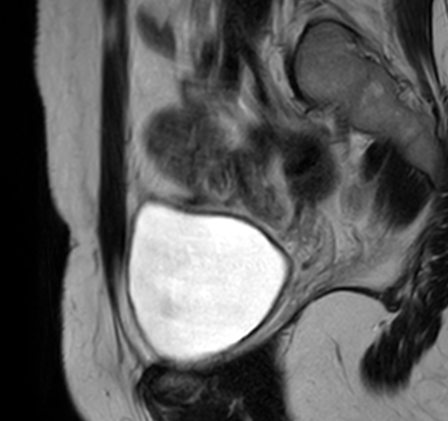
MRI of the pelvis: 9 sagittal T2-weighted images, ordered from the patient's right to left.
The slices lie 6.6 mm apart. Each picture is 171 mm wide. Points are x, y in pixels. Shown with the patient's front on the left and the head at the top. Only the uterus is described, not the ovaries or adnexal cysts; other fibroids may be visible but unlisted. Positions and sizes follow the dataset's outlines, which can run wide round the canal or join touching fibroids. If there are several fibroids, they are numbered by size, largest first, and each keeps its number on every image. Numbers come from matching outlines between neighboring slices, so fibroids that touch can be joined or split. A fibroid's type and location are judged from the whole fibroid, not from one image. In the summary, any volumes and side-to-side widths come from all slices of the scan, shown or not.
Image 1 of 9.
The slice passes through the right lateral part of the uterus. Points: myometrium (185, 147).
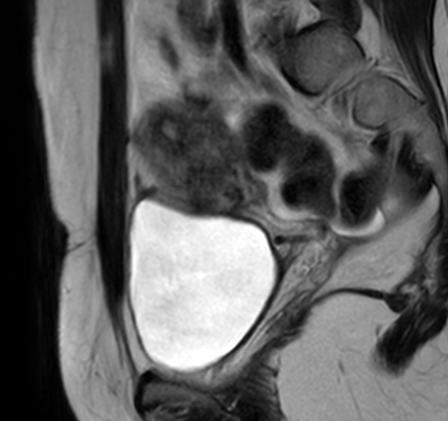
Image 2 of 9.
The slice passes through the myometrium, at the margin of the endometrial canal. Points: myometrium (200, 165), endometrial canal (169, 129).
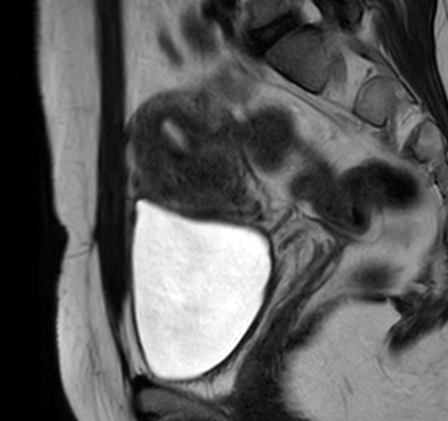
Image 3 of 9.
This image runs through the endometrial canal. Points: myometrium (209, 174), endometrial canal (173, 130).
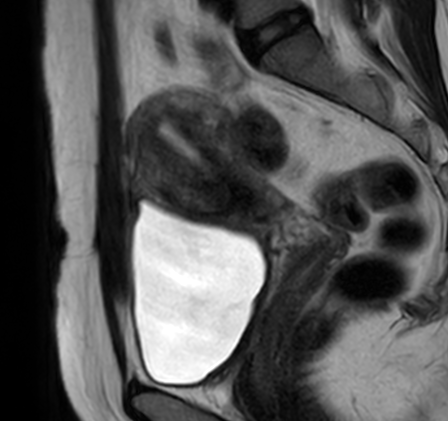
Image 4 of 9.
The slice passes through the endometrial canal. At least one fibroid is seen. Fibroid 2: 21 x 15 mm, in the anterior uterine body. Points: myometrium (204, 122), endometrial canal (168, 129), fibroid 2 (203, 194).
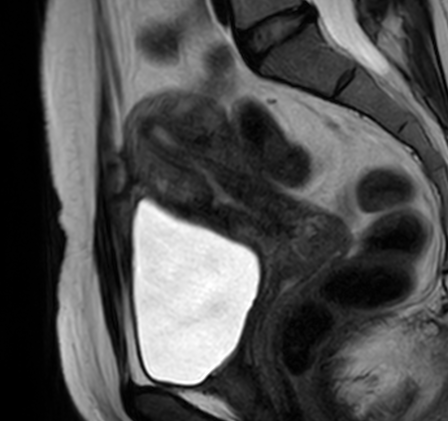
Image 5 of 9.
This image runs through the body of the uterus and its endometrium. This slice shows at least three fibroids. Fibroid 2: 19 x 14 mm, in the anterior body. Fibroid 3: 21 x 14 mm, intramural/subserosal, T2 isointense to the myometrium. Fibroid 4: 18 x 14 mm, intramural, in the posterior body, T2 isointense to the myometrium. Points: myometrium (274, 220), endometrial canal (part 1) (220, 196), endometrial canal (part 2) (160, 133), fibroid 2 (187, 194), fibroid 3 (321, 233), fibroid 4 (209, 129).
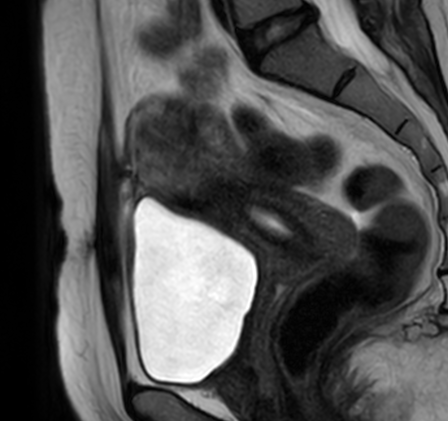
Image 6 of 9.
The slice passes through the endocervical canal and the edge of the endometrial canal. At least three fibroids are seen. Fibroid 1: 21 x 17 mm, intramural, reaching the serosa, T2 hypointense to the myometrium. Fibroid 3: 16 x 13 mm, intramural/subserosal. Fibroid 4: 16 x 10 mm, intramural, in the posterior body. Points: myometrium (173, 172), endocervical canal (268, 220), endometrial canal (152, 130), fibroid 1 (218, 196), fibroid 3 (331, 229), fibroid 4 (211, 126).
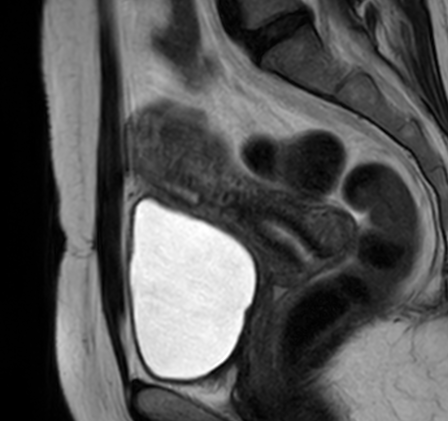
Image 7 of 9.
The plane lies through the cervix and its canal but beside the endometrium. One fibroid is recorded on this image. Fibroid 3: 18 x 13 mm, intramural/subserosal, T2 isointense to the myometrium. Fibroid 3 bulges the serosal contour. Points: myometrium (178, 155), endocervical canal (273, 229), fibroid 3 (331, 227).
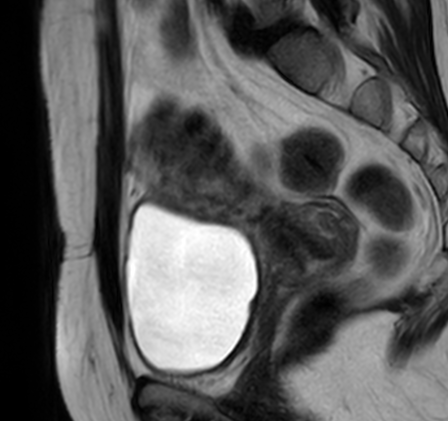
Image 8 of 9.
Level: through the endocervical canal, with the endometrium out of plane. At least one fibroid is seen. Fibroid 3: 11 x 8 mm, T2 isointense to the myometrium. Points: myometrium (186, 159), endocervical canal (305, 256), fibroid 3 (329, 224).
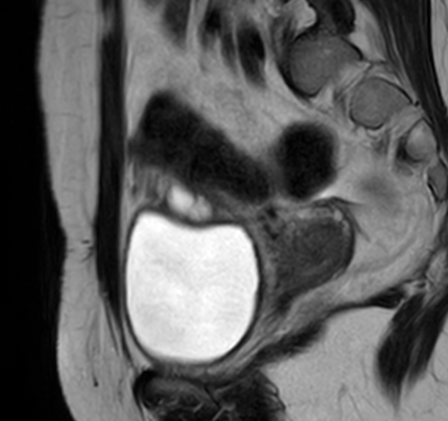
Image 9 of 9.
The plane lies through the cervix. Points: cervical stroma (313, 244).
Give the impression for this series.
The uterus is anteverted. There are at least four fibroids. Fibroid 1, the largest (image 6): 21 x 17 mm, intramural, reaching the serosa, T2 hypointense to the myometrium. Fibroid 2 (image 4): 21 x 15 mm, in the anterior body. Fibroid 3 (image 5): 21 x 14 mm, intramural/subserosal, T2 isointense to the myometrium. Total fibroid volume is about 11 mL. The diagnosis of leiomyoma was confirmed by pathology.